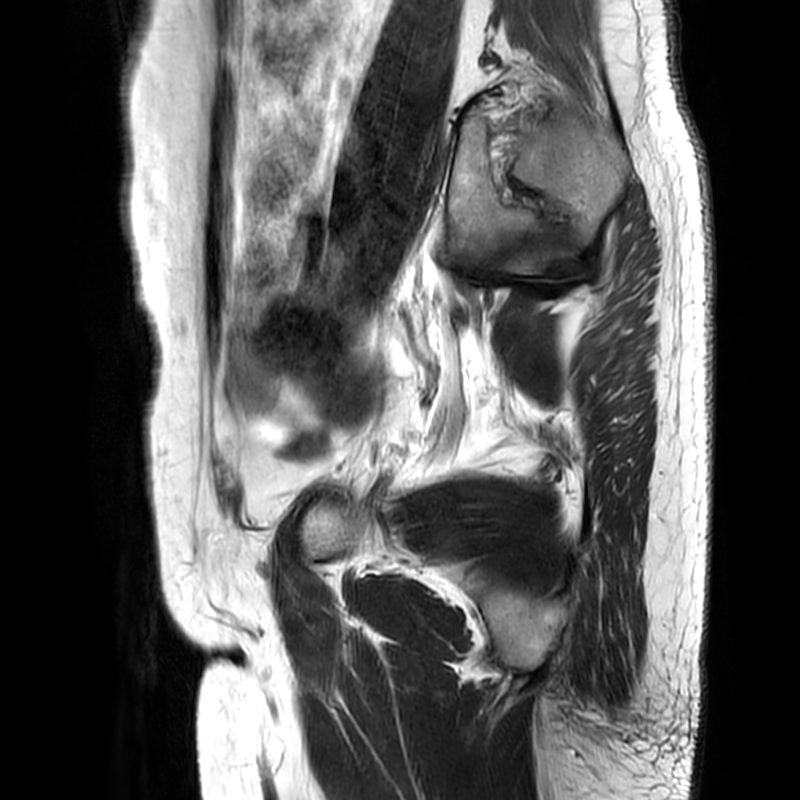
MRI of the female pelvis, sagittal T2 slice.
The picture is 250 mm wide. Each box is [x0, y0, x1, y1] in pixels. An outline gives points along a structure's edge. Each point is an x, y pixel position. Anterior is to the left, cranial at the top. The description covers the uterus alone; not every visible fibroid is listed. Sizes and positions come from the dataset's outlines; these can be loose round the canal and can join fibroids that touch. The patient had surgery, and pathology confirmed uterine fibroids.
Level: through fibroid tissue at the edge of the uterus. There is a 48 x 28 mm myoma. It is heterogeneous on T2, with areas of lower and higher signal.
Myoma: box [258, 300, 376, 430].